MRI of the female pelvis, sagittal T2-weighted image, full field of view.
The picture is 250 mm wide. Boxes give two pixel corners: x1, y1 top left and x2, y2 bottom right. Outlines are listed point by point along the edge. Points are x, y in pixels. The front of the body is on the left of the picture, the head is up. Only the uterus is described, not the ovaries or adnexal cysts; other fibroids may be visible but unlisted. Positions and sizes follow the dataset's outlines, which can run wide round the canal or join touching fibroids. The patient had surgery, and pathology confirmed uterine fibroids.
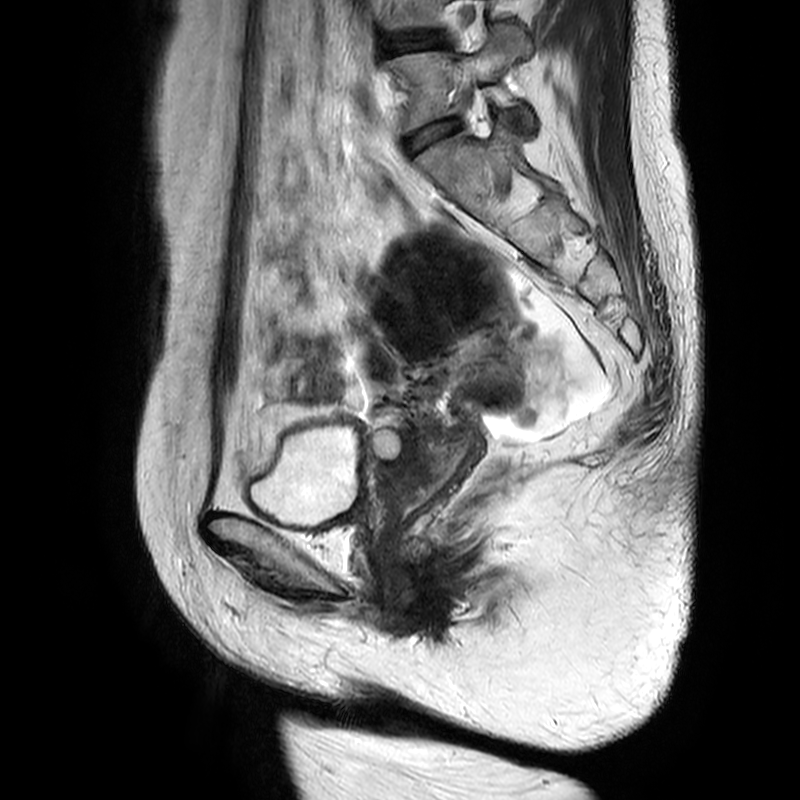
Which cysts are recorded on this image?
A 10 mm nabothian cyst is seen.
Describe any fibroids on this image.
Three myomas are recorded on this image. Myoma 1 at (427, 289): 42 x 41 mm, intramural/subserosal. Myoma 2 at (383, 366): 12 x 8 mm. Myoma 3 at (508, 398): 9 x 8 mm, intramural/subserosal. All are T2 hypointense to the myometrium. Myoma 1 bulges the serosal contour.
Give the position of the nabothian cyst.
Box x1=373 y1=430 x2=400 y2=459.
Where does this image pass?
This image runs through the lateral part of the uterus, away from the endometrium.